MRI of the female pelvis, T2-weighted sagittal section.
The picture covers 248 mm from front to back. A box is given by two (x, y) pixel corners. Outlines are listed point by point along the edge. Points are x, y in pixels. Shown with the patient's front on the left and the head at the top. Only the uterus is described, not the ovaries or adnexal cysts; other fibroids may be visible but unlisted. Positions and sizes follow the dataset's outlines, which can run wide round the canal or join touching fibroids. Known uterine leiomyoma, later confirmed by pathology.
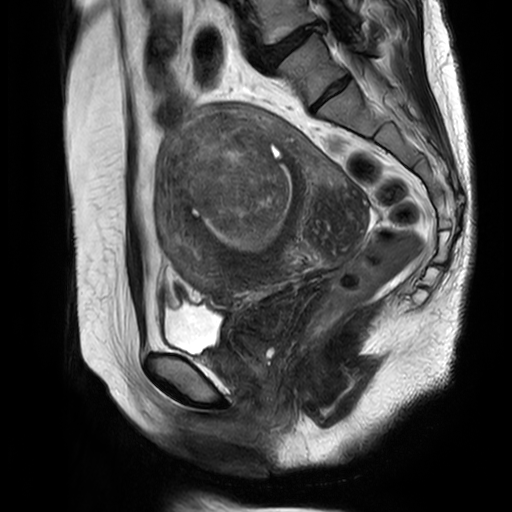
Level: through the endometrial canal. At least two myomas are seen. Myoma 1 at (226, 168): 65 x 46 mm, submucosal. Myoma 2 at (336, 219): 40 x 31 mm, intramural/subserosal, T2 hypointense to the myometrium.